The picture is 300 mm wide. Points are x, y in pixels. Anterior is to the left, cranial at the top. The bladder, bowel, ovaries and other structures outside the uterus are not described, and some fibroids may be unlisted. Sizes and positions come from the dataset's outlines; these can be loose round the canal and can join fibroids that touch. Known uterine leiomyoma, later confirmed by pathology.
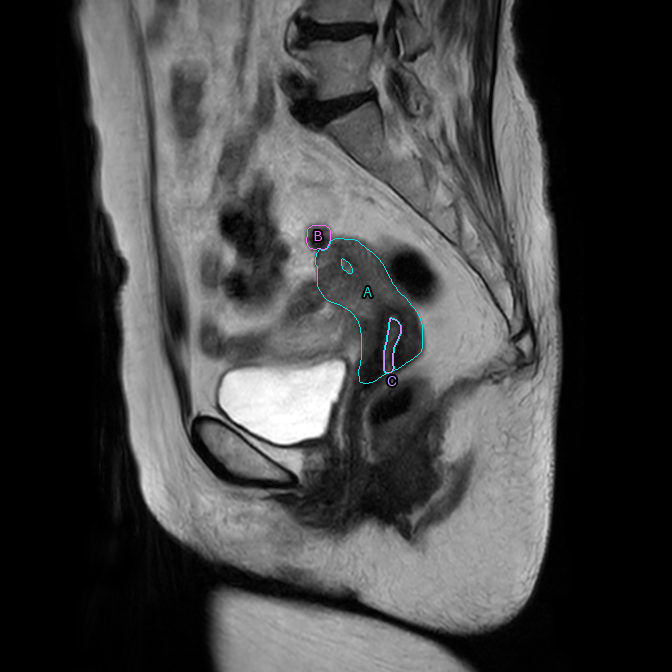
MRI of the uterus, sagittal T2-weighted image, with some structures outlined and lettered.
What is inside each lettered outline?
A: myometrium and cervical stroma
B: myoma
C: endocervical canal
The slice passes through the endocervical canal and the edge of the endometrial canal. There is a 13 x 12 mm subserosal myoma off the fundus at (318, 236).